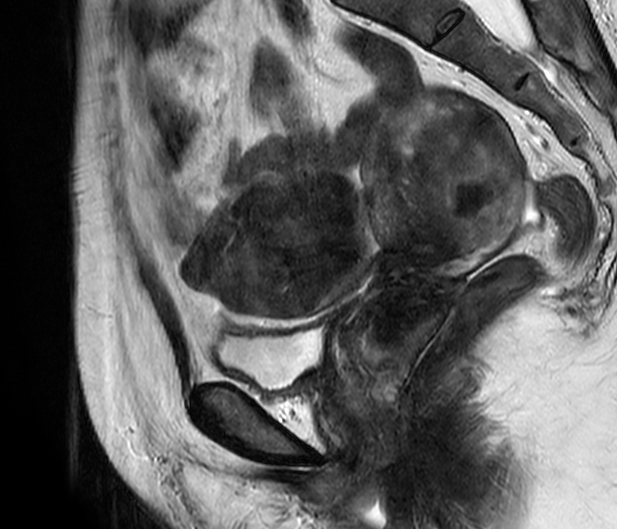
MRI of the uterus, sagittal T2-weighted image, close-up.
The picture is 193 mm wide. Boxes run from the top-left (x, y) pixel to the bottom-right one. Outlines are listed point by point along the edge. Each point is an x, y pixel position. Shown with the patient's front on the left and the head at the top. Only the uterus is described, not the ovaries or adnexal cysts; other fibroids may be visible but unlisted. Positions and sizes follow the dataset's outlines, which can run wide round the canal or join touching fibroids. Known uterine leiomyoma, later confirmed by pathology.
This image runs through the lateral part of the uterus. At least two leiomyomas are seen. Leiomyoma 1 at (289, 249): 63 x 46 mm, subserosal. Leiomyoma 2 at (472, 196): 13 x 10 mm, intramural, T2 hypointense to the myometrium. More than half of leiomyoma 1 projects beyond the myometrium.